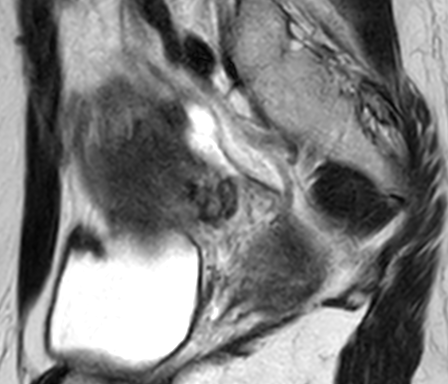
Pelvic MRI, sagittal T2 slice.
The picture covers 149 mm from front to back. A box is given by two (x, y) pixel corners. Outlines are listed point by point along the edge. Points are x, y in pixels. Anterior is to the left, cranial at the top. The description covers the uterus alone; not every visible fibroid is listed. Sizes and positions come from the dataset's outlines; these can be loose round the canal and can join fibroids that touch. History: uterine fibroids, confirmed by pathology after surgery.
The plane lies through the lateral part of the uterus, away from the endometrium.
[{"name": "uterus with any fibroids (part 1)", "at": "box (79, 91)-(205, 234)"}, {"name": "uterus with any fibroids (part 2)", "at": "box (264, 223)-(322, 308)"}]